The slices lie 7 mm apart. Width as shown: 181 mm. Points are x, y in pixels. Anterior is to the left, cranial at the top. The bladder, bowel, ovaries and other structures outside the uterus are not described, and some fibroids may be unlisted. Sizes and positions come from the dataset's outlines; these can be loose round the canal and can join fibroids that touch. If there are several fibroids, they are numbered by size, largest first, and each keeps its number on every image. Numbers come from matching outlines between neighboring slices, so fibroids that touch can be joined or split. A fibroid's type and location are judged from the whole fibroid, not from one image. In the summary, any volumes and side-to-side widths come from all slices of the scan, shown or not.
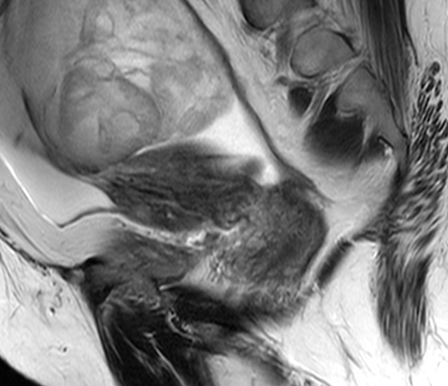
MRI of the female pelvis: 10 sagittal T2 slices, from the patient's left to right.
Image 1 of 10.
The plane lies through the left lateral part of the uterus. Points: myometrium (284, 230).
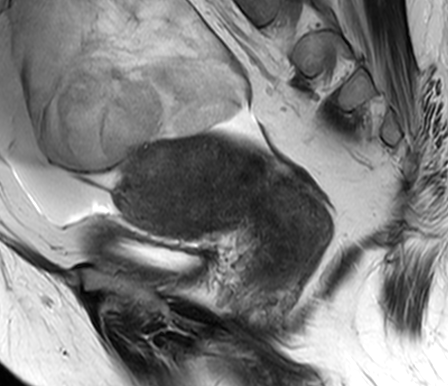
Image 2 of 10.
The plane lies through the left lateral part of the uterus. Points: myometrium (186, 189).
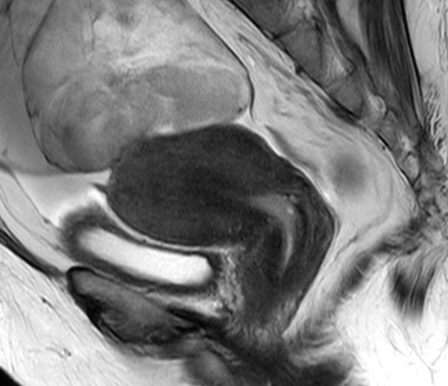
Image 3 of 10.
The plane lies along the endocervical canal and up the endometrial canal. At least three nabothian cysts are seen, the largest 4 mm. Points: myometrium (172, 187), endometrium (272, 205), nabothian cyst (289, 212), nabothian cyst (294, 200), nabothian cyst (284, 197).
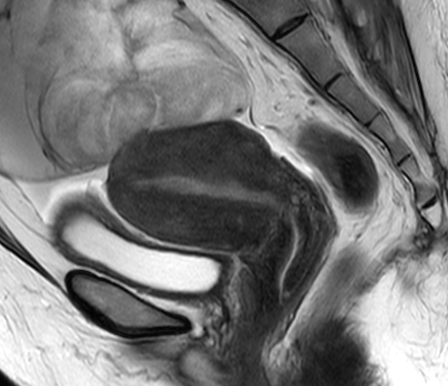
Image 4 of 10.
The plane lies through the endometrial and endocervical canals. At least three nabothian cysts are seen, the largest 4 mm. Points: myometrium (224, 151), endometrium (188, 184), nabothian cyst (295, 197), nabothian cyst (286, 294), nabothian cyst (298, 211).
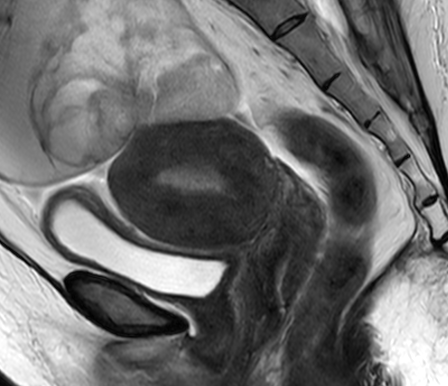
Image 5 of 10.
Level: through the endometrial and endocervical canals. Points: myometrium (269, 207), endometrium (193, 178), endocervical canal (281, 268).
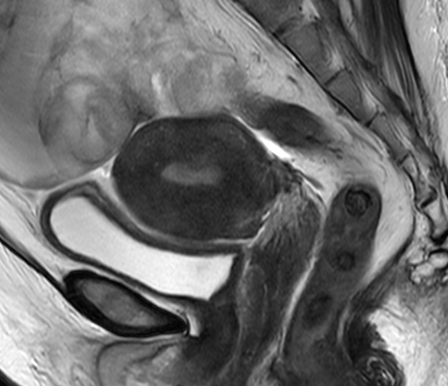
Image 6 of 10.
The slice passes through the body of the uterus and its endometrium. Points: myometrium (254, 184), endometrium (176, 172).
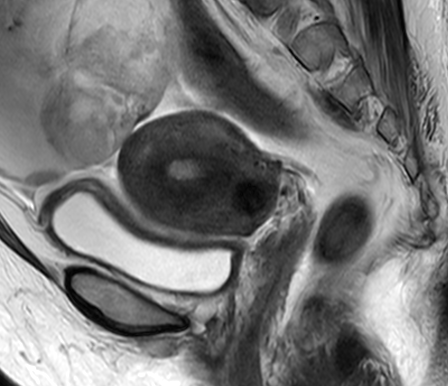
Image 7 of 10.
The plane lies through the body of the uterus and its endometrium. An intramural/subserosal fibroid measures 15 x 14 mm. It is T2 hypointense to the myometrium. Points: myometrium (202, 206), endometrium (183, 169), fibroid (248, 195).
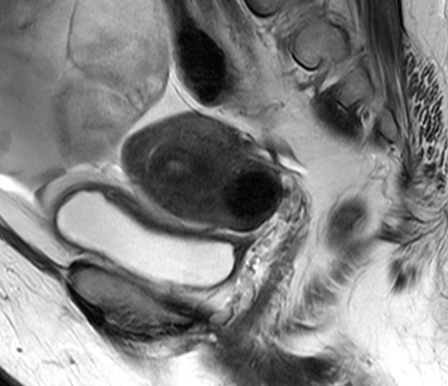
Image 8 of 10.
Level: through the myometrium, at the margin of the endometrial canal. An intramural/subserosal fibroid measures 24 x 18 mm. It is hypointense to the myometrium on T2. Points: myometrium (213, 154), endometrium (177, 166), fibroid (253, 193).
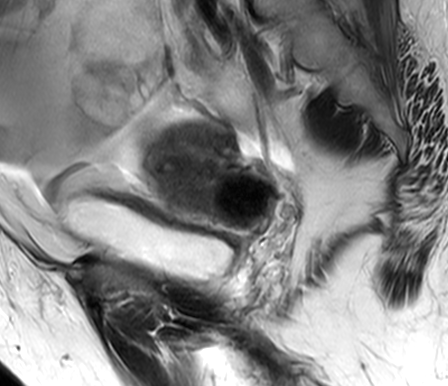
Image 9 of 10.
Level: through the edge of the endometrial canal. A 21 x 19 mm intramural/subserosal fibroid is seen. It is T2 hypointense to the myometrium. Points: myometrium (205, 155), endometrium (169, 166), fibroid (243, 201).
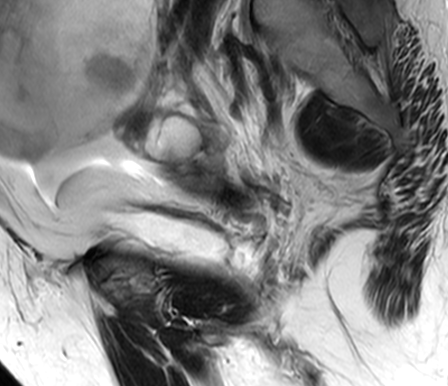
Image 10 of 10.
The plane lies through the right lateral part of the uterus. An 11 x 4 mm fibroid is seen. Points: myometrium (193, 178), fibroid (229, 194).
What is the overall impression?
- The uterus is anteverted.
- The uterus measures 94 x 72 mm on its largest sagittal section.
- One fibroid is recorded.
- The fibroid (image 8): 24 x 18 mm, intramural/subserosal, T2 hypointense to the myometrium.
- Nabothian cysts measure up to 4 mm.
- The diagnosis of leiomyoma was confirmed by pathology.